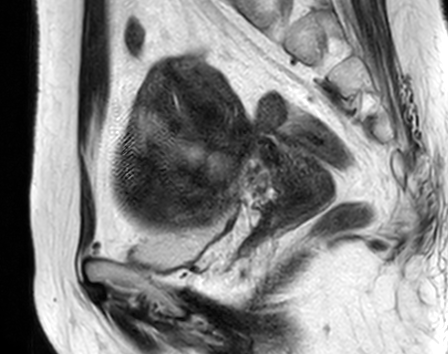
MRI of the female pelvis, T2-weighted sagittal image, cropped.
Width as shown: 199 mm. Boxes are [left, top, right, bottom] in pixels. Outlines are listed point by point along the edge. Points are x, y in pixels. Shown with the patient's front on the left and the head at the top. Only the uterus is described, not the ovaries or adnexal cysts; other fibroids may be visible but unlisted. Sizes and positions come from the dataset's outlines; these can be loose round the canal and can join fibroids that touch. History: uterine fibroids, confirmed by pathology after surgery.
The plane lies through the myometrium, at the margin of the endometrial canal. This slice shows at least three myomas. Myoma 1 at (159, 185): 48 x 32 mm, T2 hypointense to the myometrium. Myoma 2 at (211, 113): 14 x 12 mm, intramural, T2 hypointense to the myometrium. Myoma 3 at (174, 125): 7 x 6 mm, intramural. Myoma 1 is larger on neighboring slices.